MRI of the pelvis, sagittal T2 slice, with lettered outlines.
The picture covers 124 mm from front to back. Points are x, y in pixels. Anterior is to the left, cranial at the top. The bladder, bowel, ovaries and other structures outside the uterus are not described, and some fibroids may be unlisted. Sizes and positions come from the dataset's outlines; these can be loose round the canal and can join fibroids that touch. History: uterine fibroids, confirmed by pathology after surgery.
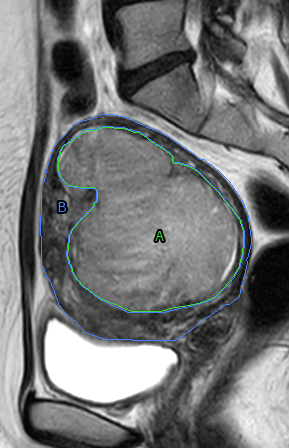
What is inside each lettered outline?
A: leiomyoma
B: myometrium
Level: through the lateral part of the uterus, away from the endometrium. A 9.3 x 7.0 cm leiomyoma is seen. It has intermediate T2 signal.